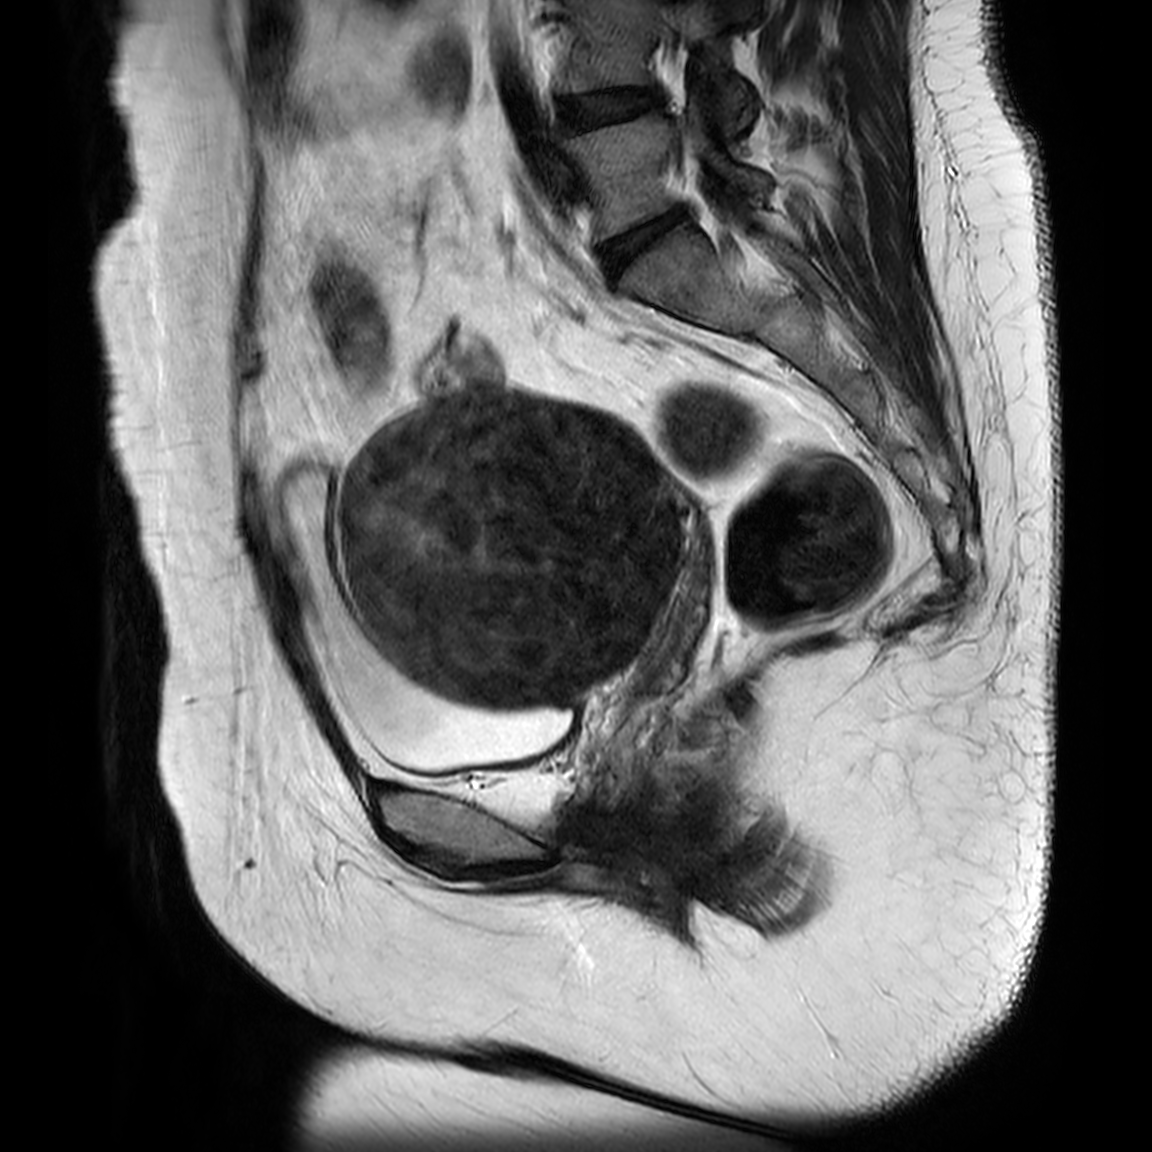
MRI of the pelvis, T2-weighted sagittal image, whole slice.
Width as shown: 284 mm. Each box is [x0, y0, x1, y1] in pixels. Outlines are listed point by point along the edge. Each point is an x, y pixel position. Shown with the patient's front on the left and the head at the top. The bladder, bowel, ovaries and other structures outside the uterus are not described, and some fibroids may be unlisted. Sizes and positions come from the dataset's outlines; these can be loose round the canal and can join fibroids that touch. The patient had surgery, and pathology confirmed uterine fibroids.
The plane lies through a fibroid, away from the endometrium. There is an 86 x 80 mm fibroid. On T2 it is hypointense relative to the myometrium.
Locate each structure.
The fibroid lies at outline 481,389 554,397 626,421 671,504 679,563 664,608 620,671 563,702 474,707 429,691 367,625 346,569 341,490 363,442 417,407.